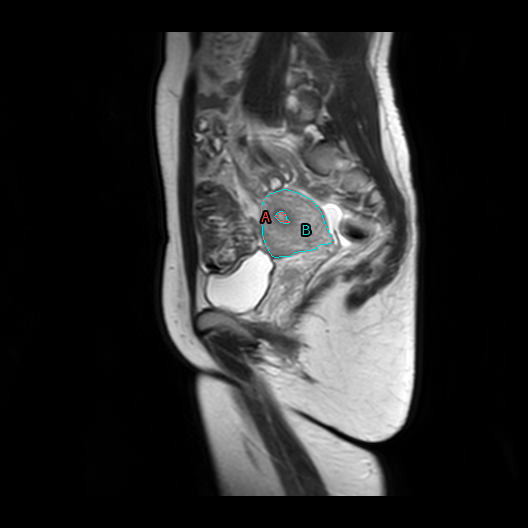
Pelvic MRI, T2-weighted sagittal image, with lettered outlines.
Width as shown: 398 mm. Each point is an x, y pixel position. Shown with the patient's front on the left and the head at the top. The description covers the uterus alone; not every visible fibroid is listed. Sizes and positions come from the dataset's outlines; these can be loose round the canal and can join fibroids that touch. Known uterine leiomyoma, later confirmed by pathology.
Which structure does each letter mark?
A: endometrial canal
B: myometrium
This image runs through the endometrial canal.